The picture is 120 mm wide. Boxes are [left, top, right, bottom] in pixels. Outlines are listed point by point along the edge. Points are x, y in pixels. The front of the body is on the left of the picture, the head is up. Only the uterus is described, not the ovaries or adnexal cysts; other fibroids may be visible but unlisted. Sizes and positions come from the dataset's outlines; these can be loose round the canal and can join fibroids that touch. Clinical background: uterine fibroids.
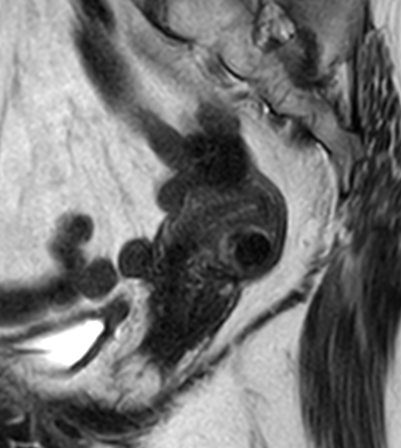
Pelvic MRI, T2-weighted sagittal section, magnified view.
The plane lies through the endometrial canal. At least two myomas are seen. Myoma 1 at (228, 158): 2.2 x 1.8 cm, intramural/subserosal, high in the anterior body, near the fundus. Myoma 2 at (253, 253): 1.2 x 1.2 cm, intramural, in the posterior uterine body. Both are T2 hypointense to the myometrium. Myoma 1 lies mostly within the myometrium and has a subserosal part.